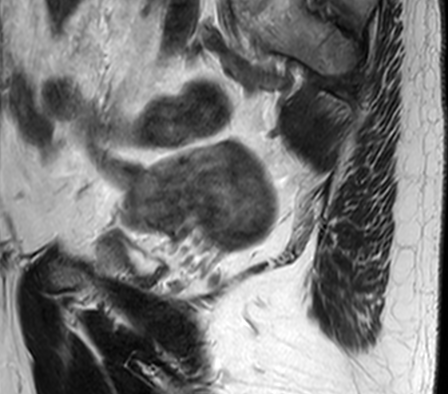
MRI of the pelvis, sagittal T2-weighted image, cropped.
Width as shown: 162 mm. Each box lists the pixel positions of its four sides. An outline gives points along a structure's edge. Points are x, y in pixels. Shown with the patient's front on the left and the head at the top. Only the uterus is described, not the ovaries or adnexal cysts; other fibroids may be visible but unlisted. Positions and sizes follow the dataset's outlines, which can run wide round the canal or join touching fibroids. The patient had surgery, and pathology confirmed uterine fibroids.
Level: through fibroid tissue at the edge of the uterus. A fibroid measures 5.8 x 4.1 cm.